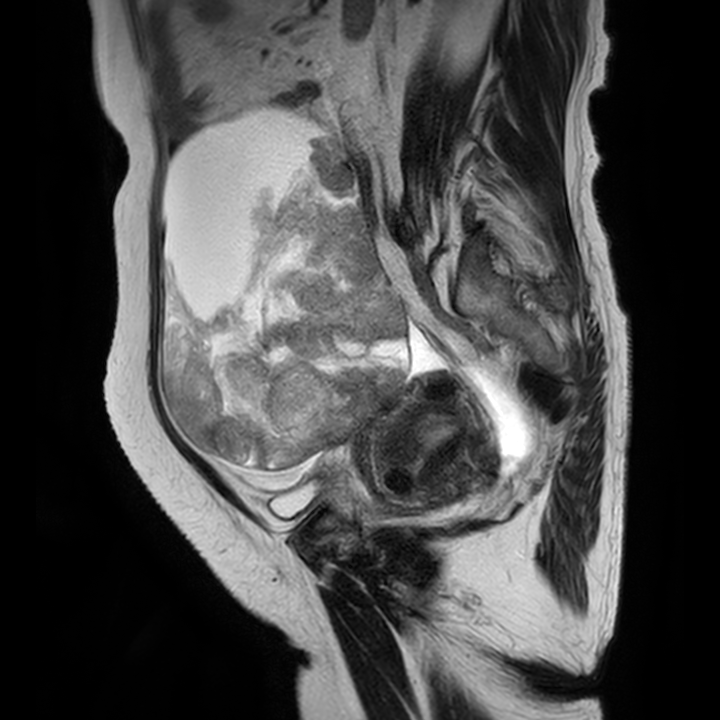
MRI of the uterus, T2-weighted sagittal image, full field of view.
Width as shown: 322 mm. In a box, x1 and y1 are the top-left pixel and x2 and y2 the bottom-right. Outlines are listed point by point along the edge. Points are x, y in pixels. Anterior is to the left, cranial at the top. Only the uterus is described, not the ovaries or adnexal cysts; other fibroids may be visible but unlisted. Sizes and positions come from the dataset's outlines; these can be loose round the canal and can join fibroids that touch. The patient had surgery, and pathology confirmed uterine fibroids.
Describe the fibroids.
Three leiomyomas are recorded on this image. Leiomyoma 1 at (397, 448): 21 x 18 mm, submucosal, in the anterior uterine body. Leiomyoma 2 at (442, 388): 14 x 10 mm, at the anterior fundus. Leiomyoma 3 at (399, 481): 13 x 12 mm, submucosal. All are T2 hypointense to the myometrium. Leiomyoma 1 borders the endometrium but lies partly within the myometrium.
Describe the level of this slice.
The slice passes through the endometrial canal.
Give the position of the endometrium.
Outline 436,416 453,417 456,419 458,426 453,433 435,445 426,455 415,481 406,469 406,465 412,462 418,449 418,426 426,418.